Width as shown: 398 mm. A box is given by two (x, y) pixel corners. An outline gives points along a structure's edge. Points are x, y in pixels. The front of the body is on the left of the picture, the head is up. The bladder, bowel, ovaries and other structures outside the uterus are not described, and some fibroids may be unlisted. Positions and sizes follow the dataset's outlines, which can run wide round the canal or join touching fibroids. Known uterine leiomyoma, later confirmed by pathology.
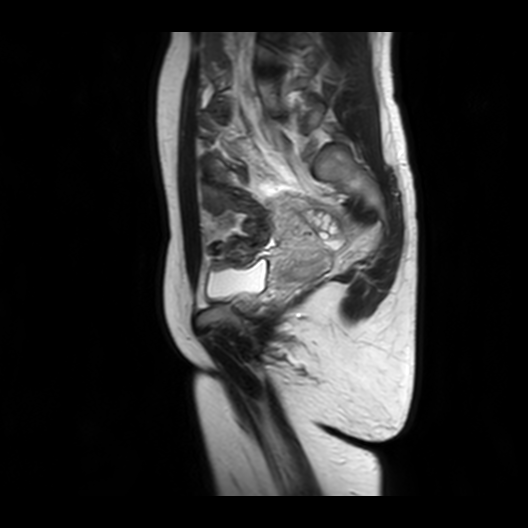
MRI of the uterus, sagittal T2 slice.
The slice passes through the lateral part of the uterus.
[{"name": "uterus with any fibroids", "at": "outline (289, 198) (292, 207) (331, 253) (331, 269) (309, 279) (284, 280) (274, 270) (277, 260) (290, 252) (279, 246) (280, 240) (274, 233) (276, 228) (271, 217) (276, 201) (283, 202)"}]